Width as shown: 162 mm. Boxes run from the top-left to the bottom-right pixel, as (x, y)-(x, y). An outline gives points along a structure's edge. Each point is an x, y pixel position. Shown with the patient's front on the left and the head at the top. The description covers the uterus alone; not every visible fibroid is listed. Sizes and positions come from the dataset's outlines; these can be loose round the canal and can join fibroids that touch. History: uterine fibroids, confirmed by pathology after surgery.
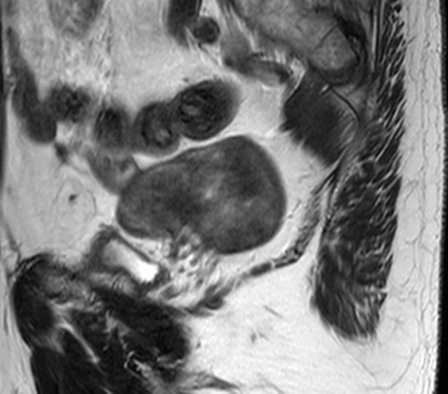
MRI of the uterus, sagittal T2 slice.
The plane lies through fibroid tissue at the edge of the uterus. There is a 62 x 42 mm fibroid.
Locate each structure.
Fibroid: outline (231, 137) (252, 138) (274, 161) (282, 218) (269, 239) (217, 252) (170, 235) (131, 234) (119, 225) (118, 198) (141, 171).